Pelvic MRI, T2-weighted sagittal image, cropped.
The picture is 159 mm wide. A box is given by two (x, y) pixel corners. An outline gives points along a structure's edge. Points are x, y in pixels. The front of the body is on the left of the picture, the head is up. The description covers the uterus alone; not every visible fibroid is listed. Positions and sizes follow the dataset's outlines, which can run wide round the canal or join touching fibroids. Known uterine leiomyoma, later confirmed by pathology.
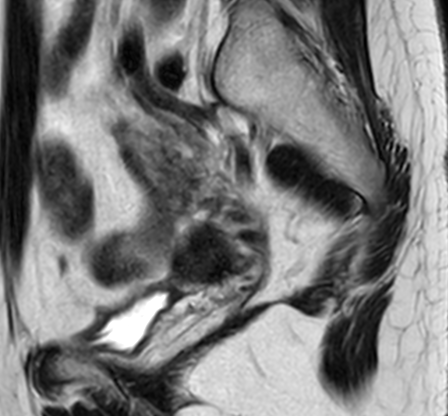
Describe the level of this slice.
The slice passes through a fibroid, away from the endometrium.
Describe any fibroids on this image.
There is a 22 x 18 mm myoma at (206, 257). It is T2 hypointense to the myometrium.
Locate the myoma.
Box (173, 224)-(229, 281).